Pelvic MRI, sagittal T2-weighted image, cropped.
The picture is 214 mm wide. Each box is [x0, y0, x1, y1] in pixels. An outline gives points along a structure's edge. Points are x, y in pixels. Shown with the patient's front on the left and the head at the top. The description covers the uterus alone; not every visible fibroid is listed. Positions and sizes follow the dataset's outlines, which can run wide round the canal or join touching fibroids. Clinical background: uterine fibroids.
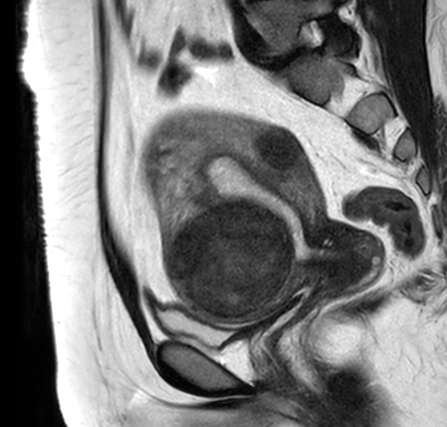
Level: through the endometrial canal. At least two fibroids are seen. Fibroid 1: 62 x 55 mm, transmural (submucosal/subserosal), in the anterior body. Fibroid 2: 23 x 21 mm, intramural/subserosal, in the posterior uterine body. Both are hypointense to the myometrium on T2. Fibroid 1 spans the myometrium from the endometrium to the serosa.
[{"name": "whole uterus", "at": "box [145, 113, 375, 323]"}, {"name": "endometrial and endocervical canal", "at": "outline 219,157 228,157 235,162 256,183 286,202 296,211 300,220 304,240 307,245 332,252 335,254 334,257 298,259 290,226 278,211 253,199 220,194 211,182 207,168 212,161"}, {"name": "fibroid 1", "at": "box [169, 200, 294, 317]"}, {"name": "fibroid 2", "at": "box [255, 125, 303, 168]"}]